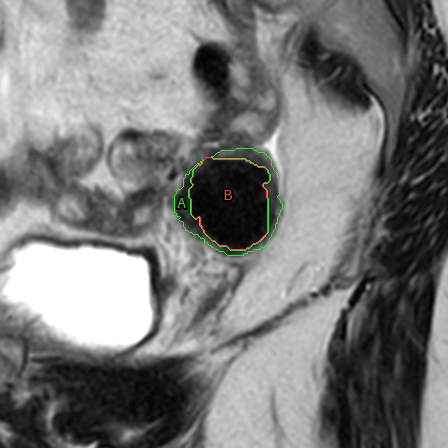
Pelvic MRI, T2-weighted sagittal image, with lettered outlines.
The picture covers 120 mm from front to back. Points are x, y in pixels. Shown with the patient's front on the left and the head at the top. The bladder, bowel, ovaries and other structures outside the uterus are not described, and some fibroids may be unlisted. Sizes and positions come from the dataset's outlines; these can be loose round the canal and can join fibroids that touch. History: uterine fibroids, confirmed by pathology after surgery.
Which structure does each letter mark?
A: myometrium
B: fibroid
Level: through the lateral part of the uterus, away from the endometrium. An intramural/subserosal fibroid at (228, 195) measures 2.7 x 2.4 cm. It is T2 hypointense to the myometrium.